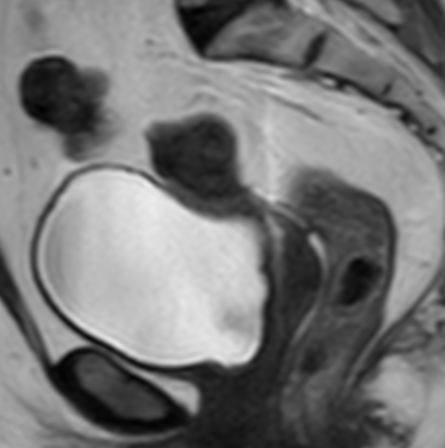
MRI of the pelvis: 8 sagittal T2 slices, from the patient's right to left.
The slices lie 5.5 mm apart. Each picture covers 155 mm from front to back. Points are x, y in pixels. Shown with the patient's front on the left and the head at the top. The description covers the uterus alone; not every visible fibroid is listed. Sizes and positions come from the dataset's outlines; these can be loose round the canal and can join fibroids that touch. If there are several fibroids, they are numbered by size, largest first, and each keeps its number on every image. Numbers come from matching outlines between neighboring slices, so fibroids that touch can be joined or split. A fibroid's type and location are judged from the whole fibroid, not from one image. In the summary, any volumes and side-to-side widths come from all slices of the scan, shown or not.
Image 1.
The plane lies through the right lateral part of the uterus, away from the endometrium. One myoma is recorded on this image. Myoma 1: 1.0 x 0.9 cm, intramural, high in the posterior body, near the fundus, T2 isointense to the myometrium. Points: myometrium (178, 152), myoma 1 (212, 141).
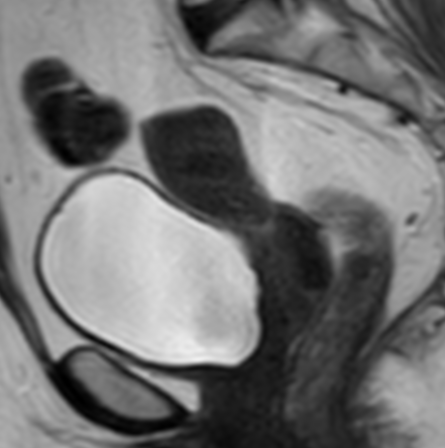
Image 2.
The slice passes through the myometrium, with the endometrium out of plane. Two myomas are recorded on this image. Myoma 1: 1.5 x 1.1 cm, intramural, in the posterior body just below the fundus, T2 isointense to the myometrium. Myoma 2: 1.6 x 1.0 cm, intramural, T2 hypointense to the myometrium. Points: myometrium (290, 247), myoma 1 (208, 128), myoma 2 (206, 163).
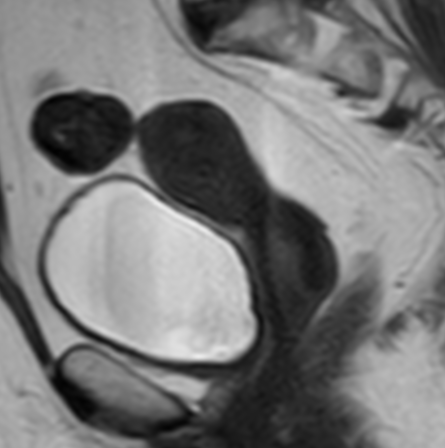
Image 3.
Level: through the endocervical canal and the edge of the endometrial canal. Points: myometrium (212, 174), endocervical canal (295, 299), endometrial canal (180, 135).
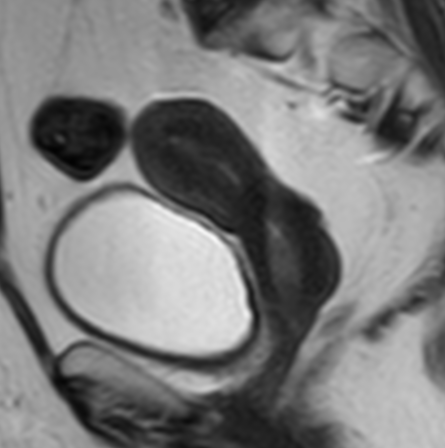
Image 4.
The slice passes through the endometrial and endocervical canals. One myoma is recorded on this image. Myoma 3: 7 x 5 mm. Points: myometrium (204, 187), endocervical canal (286, 262), endometrial canal (200, 150), myoma 3 (256, 204).
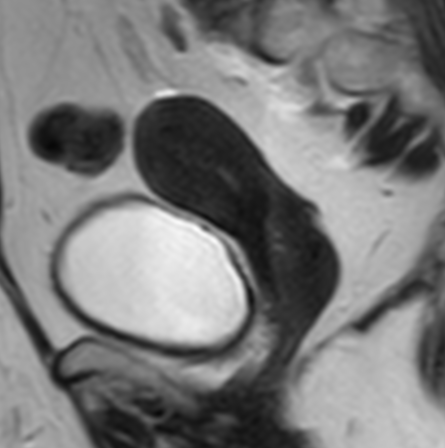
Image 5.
This image runs through the endocervical canal and the edge of the endometrial canal. This slice shows at least three myomas. Myoma 3: 1.1 x 1.1 cm, intramural, T2 hypointense to the myometrium. Myoma 4: 9 x 7 mm, intramural, at the fundus. Myoma 5: 6 x 5 mm, intramural, at the posterior isthmus. Points: myometrium (184, 171), endocervical canal (275, 232), endometrial canal (228, 176), myoma 3 (256, 204), myoma 4 (169, 132), myoma 5 (314, 247).
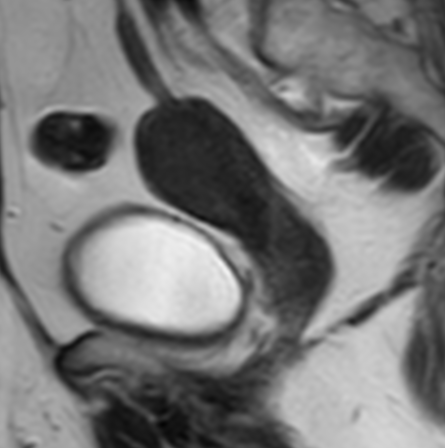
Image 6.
The slice passes through the left lateral part of the uterus. Points: myometrium (189, 154).
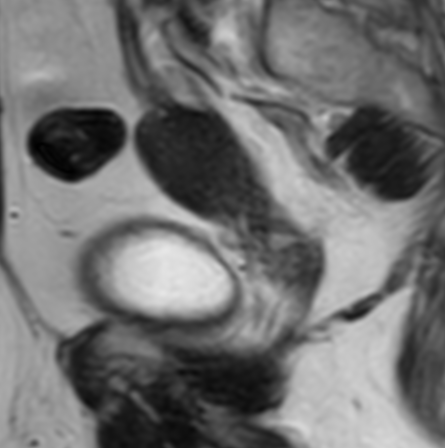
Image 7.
This image runs through the left lateral part of the uterus. Points: myometrium (195, 158).
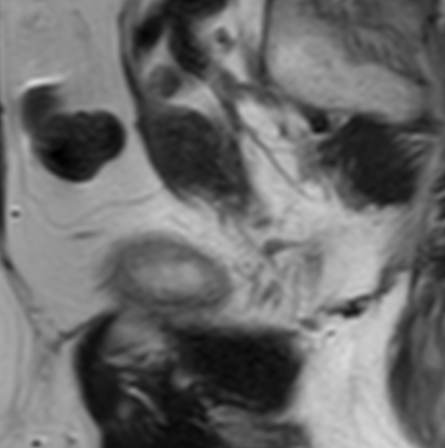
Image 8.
The slice passes through the left lateral part of the uterus. Points: myometrium (189, 152).
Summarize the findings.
- The uterus is anteverted.
- With any fibroids the uterus measures about 9.2 x 3.9 x 4.4 cm (two sagittal diameters x width) and 80 mL.
- At least five myomas are recorded.
- Myoma 1, the largest (image 2): 1.5 x 1.1 cm, intramural, high in the posterior body, near the fundus, T2 isointense to the myometrium.
- Myoma 2 (image 2): 1.6 x 1.0 cm, intramural, T2 hypointense to the myometrium.
- Myoma 3 (image 5): 1.1 x 1.1 cm, intramural, T2 hypointense to the myometrium.